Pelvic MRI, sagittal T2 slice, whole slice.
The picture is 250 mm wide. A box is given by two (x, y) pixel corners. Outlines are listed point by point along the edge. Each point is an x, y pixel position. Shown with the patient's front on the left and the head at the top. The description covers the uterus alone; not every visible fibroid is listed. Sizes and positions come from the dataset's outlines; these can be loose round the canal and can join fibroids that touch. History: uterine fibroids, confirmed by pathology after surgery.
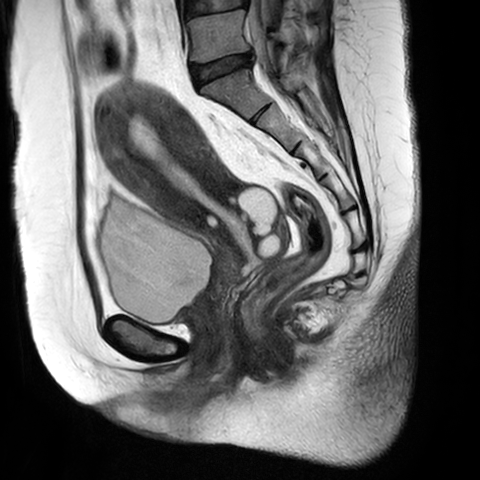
The plane lies along the endocervical canal and up the endometrial canal. Anteverted uterus. Endometrial thickness is about 12 mm here. At least five nabothian cysts are seen, the largest 26 mm.
[{"name": "uterus", "at": "outline (122, 78) (146, 80) (170, 93) (202, 128) (230, 173) (274, 197) (289, 229) (289, 244) (281, 257) (254, 266) (238, 282) (227, 282) (217, 275) (213, 247) (202, 235) (151, 208) (112, 173) (95, 138) (95, 105) (99, 93)"}, {"name": "endometrial and endocervical canal", "at": "outline (135, 117) (146, 121) (153, 128) (166, 152) (198, 183) (209, 200) (232, 213) (242, 222) (249, 237) (251, 252) (261, 261) (261, 264) (252, 268) (252, 262) (246, 250) (233, 237) (220, 217) (200, 201) (176, 189) (152, 161) (138, 149) (128, 133) (128, 122)"}, {"name": "nabothian cyst 1", "at": "outline (247, 187) (260, 188) (267, 191) (276, 203) (277, 215) (270, 225) (268, 232) (255, 232) (253, 227) (256, 225) (256, 222) (252, 220) (248, 214) (247, 220) (241, 218) (243, 212) (247, 215) (248, 213) (239, 205) (238, 197)"}, {"name": "nabothian cyst 2", "at": "outline (273, 234) (279, 239) (277, 251) (270, 256) (259, 254) (258, 247) (262, 239)"}, {"name": "nabothian cyst 3", "at": "box (206, 216)-(217, 225)"}, {"name": "nabothian cyst 4", "at": "box (240, 264)-(250, 274)"}, {"name": "nabothian cyst 5", "at": "box (229, 197)-(235, 203)"}]